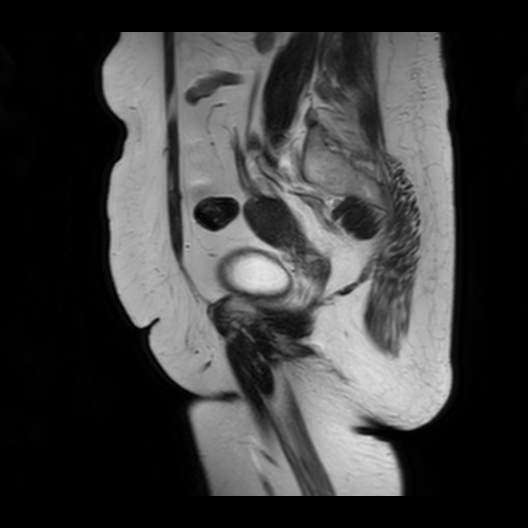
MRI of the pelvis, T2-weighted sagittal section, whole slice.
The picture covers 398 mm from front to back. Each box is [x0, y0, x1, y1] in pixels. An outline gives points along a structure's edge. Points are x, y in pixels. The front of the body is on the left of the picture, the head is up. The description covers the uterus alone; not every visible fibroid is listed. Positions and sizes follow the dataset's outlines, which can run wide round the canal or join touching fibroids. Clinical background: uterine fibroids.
The plane lies through the lateral part of the uterus.
Structures:
- Whole uterus: outline 253,197 276,198 286,207 305,237 303,252 275,247 256,234 245,214 246,202